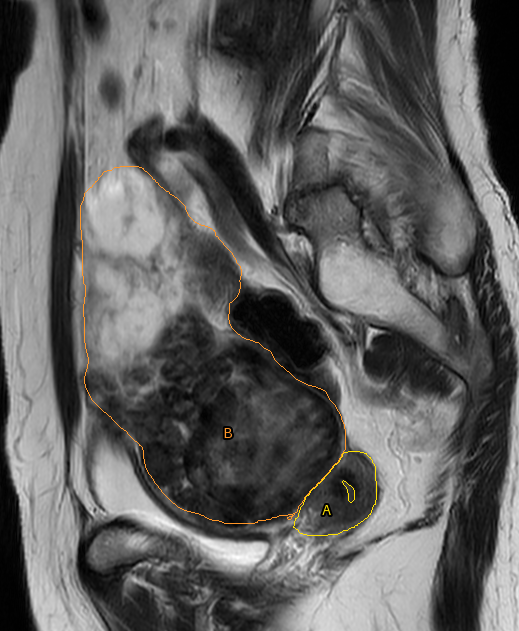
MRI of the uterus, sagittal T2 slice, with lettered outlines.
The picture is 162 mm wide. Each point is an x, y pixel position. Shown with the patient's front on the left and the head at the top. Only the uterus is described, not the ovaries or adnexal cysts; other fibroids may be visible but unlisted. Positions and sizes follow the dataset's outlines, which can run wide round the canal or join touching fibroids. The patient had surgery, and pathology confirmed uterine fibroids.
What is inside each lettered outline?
A: myometrium
B: leiomyoma
The slice passes through the uterine canal. A 124 x 68 mm leiomyoma is seen. It has heterogeneous T2 signal.